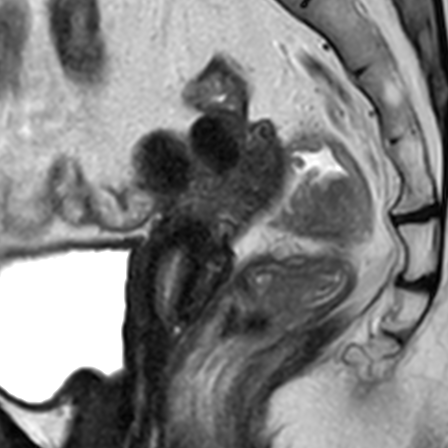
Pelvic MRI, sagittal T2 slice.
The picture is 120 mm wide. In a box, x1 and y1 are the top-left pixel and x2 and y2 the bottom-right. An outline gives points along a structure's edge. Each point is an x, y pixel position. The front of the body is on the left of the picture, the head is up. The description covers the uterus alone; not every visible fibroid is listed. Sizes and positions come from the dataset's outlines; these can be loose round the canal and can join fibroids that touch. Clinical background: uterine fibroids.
The slice passes through the endocervical canal, with the endometrium out of plane. At least two myomas are seen. Myoma 1 at (160, 158): 19 x 18 mm, heterogeneous T2 signal. Myoma 2 at (208, 139): 17 x 12 mm, intramural/subserosal, T2 hypointense to the myometrium.